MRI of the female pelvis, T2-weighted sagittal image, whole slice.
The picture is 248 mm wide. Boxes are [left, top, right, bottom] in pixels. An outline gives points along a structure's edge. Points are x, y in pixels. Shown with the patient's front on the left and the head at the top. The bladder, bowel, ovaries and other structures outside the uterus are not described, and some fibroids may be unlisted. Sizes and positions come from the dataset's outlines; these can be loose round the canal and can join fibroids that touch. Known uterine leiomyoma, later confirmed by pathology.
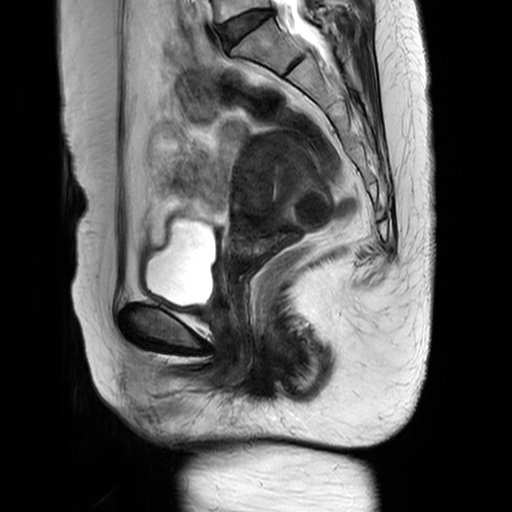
The slice passes through the myometrium, at the margin of the endometrial canal. A 20 x 16 mm intramural/subserosal myoma is seen in the posterior uterine body. It lies mostly within the myometrium and has a subserosal part. It is hypointense to the myometrium on T2.
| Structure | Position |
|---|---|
| uterus | outline 277,127 297,131 313,146 333,198 331,217 319,228 303,232 291,228 261,236 231,232 228,198 233,158 252,133 |
| endometrium | outline 277,165 276,193 275,194 275,198 273,200 273,192 274,191 274,185 276,177 276,166 |
| myoma | outline 310,192 322,194 327,199 329,207 323,221 314,226 302,226 296,223 296,206 |